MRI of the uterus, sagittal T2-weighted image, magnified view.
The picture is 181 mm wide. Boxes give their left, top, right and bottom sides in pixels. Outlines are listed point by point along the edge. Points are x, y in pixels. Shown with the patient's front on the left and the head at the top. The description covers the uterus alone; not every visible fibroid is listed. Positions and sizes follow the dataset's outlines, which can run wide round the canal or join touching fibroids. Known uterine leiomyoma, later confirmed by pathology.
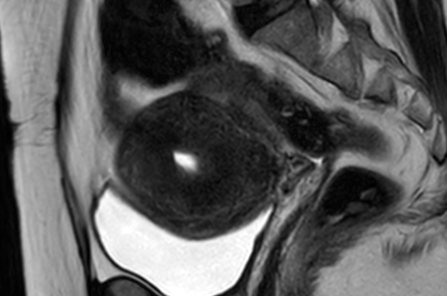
The slice passes through the body of the uterus and its endometrium.
The whole uterus is seen at outline (182, 93) (216, 101) (266, 130) (288, 167) (281, 187) (256, 216) (215, 236) (173, 228) (114, 169) (114, 153) (129, 120) (157, 101).
The endometrium lies at box left=173, top=151, right=199, bottom=173.